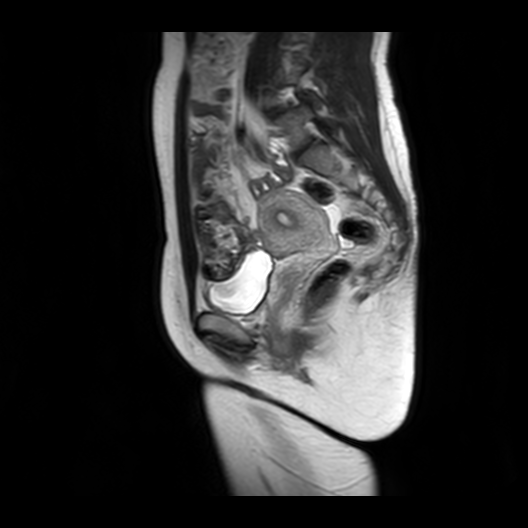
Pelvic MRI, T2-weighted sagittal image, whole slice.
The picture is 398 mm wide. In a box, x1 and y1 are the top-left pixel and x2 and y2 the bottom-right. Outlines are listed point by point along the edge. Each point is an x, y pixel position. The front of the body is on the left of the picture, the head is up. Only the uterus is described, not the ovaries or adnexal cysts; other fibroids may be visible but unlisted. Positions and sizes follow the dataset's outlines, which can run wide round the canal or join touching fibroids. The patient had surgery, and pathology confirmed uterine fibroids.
Level: through the body of the uterus and its endometrium.
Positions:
- Uterus with any fibroids: outline 285,189 302,194 324,211 330,235 335,241 334,252 296,250 276,257 265,248 258,228 259,202 266,194
- Endometrium: box x1=277 y1=213 x2=292 y2=225